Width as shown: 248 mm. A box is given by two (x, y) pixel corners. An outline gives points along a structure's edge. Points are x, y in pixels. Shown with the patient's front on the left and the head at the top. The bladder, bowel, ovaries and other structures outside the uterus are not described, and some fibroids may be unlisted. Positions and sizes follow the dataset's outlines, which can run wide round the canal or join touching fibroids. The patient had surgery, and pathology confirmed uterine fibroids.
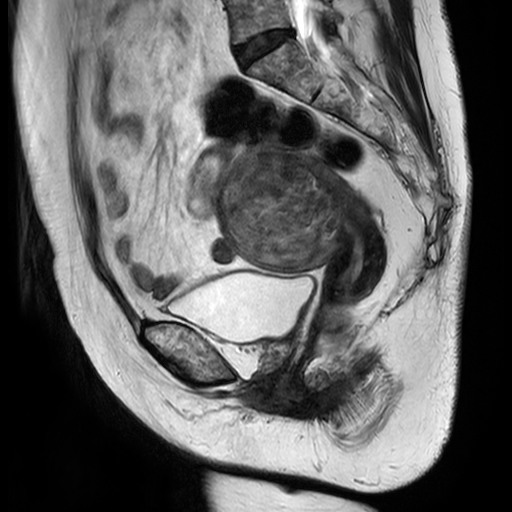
MRI of the female pelvis, sagittal T2 slice, full field of view.
Level: along the endocervical canal and up the endometrial canal. Size of the uterus in this plane: 9.3 x 6.0 cm, leiomyomas included. A 6.3 x 5.3 cm transmural (submucosal/subserosal) leiomyoma is seen. It takes up nearly the full thickness of the myometrium, from endometrium to serosa. It has heterogeneous T2 signal.
The uterus with any fibroids lies at outline (265, 144) (286, 146) (321, 162) (362, 199) (385, 252) (381, 278) (368, 293) (332, 299) (325, 290) (324, 266) (277, 272) (251, 264) (230, 245) (215, 214) (218, 180) (243, 150).
The endometrial and endocervical canal occupies outline (346, 222) (354, 228) (361, 240) (361, 267) (358, 279) (349, 289) (350, 297) (346, 297) (345, 288) (339, 282) (339, 278) (350, 265) (351, 254) (356, 245) (353, 234) (344, 226).
The leiomyoma occupies outline (256, 153) (291, 155) (337, 192) (342, 204) (340, 231) (333, 248) (320, 260) (279, 267) (247, 255) (231, 240) (222, 218) (221, 193) (234, 166).